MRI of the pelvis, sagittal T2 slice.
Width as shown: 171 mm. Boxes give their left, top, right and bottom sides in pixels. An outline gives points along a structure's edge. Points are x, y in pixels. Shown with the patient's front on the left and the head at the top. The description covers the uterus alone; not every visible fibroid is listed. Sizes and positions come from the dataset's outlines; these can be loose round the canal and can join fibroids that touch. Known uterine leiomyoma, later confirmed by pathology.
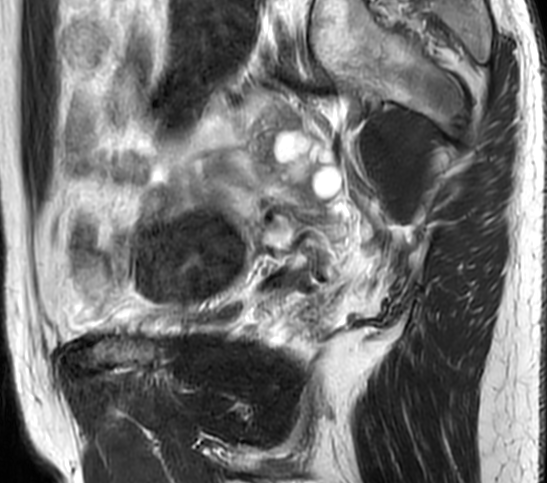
Level: through fibroid tissue at the edge of the uterus. There is a 3.6 x 2.8 cm leiomyoma. It is T2 hypointense to the myometrium.